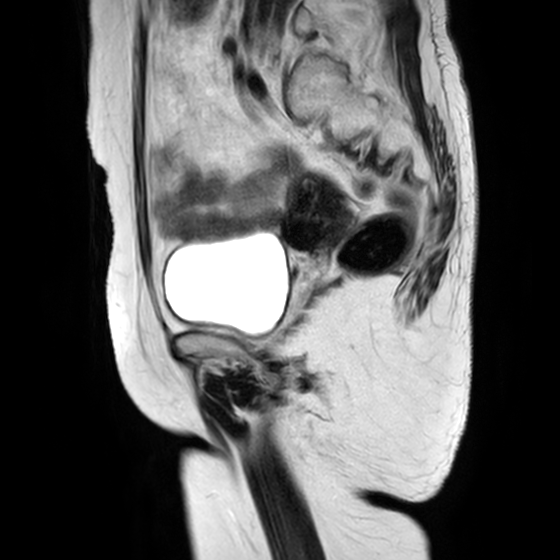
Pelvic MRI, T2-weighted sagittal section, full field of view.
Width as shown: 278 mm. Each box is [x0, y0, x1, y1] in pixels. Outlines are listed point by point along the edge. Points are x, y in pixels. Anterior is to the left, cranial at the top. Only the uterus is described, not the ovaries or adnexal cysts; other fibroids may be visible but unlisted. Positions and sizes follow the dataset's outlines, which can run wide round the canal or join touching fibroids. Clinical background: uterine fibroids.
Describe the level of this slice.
Level: through a fibroid, away from the endometrium.
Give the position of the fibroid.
Box [282, 172, 352, 250].
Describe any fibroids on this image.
There is a 40 x 36 mm fibroid. It has heterogeneous T2 signal.